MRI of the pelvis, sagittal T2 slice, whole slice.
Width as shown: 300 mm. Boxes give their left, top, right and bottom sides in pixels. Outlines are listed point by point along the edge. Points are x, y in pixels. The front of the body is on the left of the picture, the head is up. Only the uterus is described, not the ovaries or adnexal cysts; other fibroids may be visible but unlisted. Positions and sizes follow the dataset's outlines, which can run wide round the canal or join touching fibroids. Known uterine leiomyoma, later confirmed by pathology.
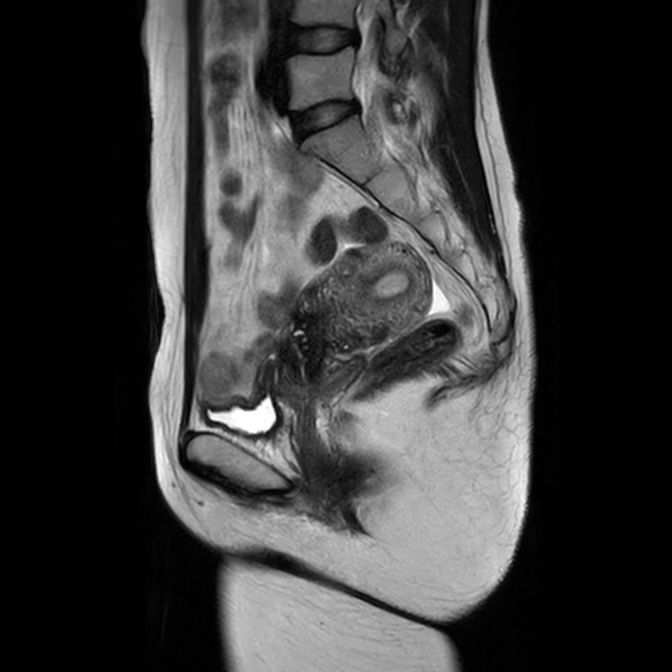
This image runs through the endometrial and endocervical canals. Retroverted uterus. There is a 13 x 10 mm intramural/subserosal myoma in the anterior body. It lies mostly within the myometrium and has a subserosal part. It is about isointense to the myometrium on T2.
The whole uterus lies at outline (372, 243) (406, 245) (426, 264) (433, 292) (423, 317) (414, 329) (392, 340) (328, 357) (317, 381) (293, 381) (286, 331) (301, 291) (314, 273) (341, 254).
The endometrium lies at outline (397, 271) (401, 271) (408, 276) (409, 284) (407, 288) (404, 291) (387, 296) (375, 295) (374, 289) (379, 280).
The endocervical canal is seen at outline (295, 347) (299, 349) (304, 359) (306, 379) (300, 377) (300, 360) (296, 355).
The myoma occupies outline (350, 249) (358, 251) (361, 254) (362, 264) (357, 270) (351, 273) (342, 274) (335, 265) (339, 256).